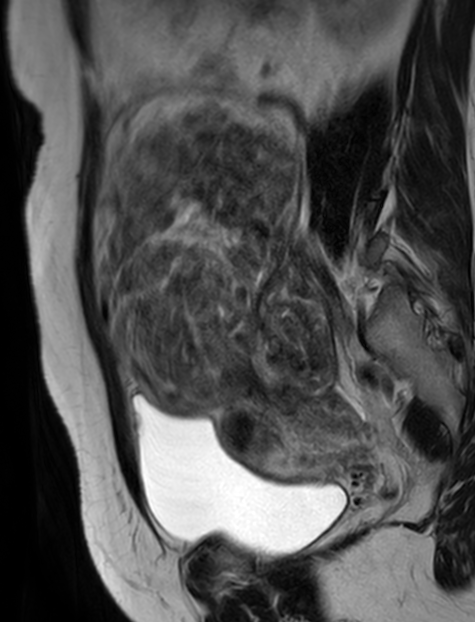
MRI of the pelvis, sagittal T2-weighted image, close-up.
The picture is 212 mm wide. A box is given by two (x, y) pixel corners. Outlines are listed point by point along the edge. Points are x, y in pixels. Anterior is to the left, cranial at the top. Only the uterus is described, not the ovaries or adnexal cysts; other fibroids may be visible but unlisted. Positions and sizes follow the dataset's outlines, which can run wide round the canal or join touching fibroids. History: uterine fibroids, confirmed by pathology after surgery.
Level: through the lateral part of the uterus. At least two fibroids are seen. Fibroid 1 at (199, 290): 157 x 129 mm, subserosal. Fibroid 2 at (245, 432): 30 x 20 mm, intramural/subserosal, T2 hypointense to the myometrium. Fibroid 1 is mostly exophytic.